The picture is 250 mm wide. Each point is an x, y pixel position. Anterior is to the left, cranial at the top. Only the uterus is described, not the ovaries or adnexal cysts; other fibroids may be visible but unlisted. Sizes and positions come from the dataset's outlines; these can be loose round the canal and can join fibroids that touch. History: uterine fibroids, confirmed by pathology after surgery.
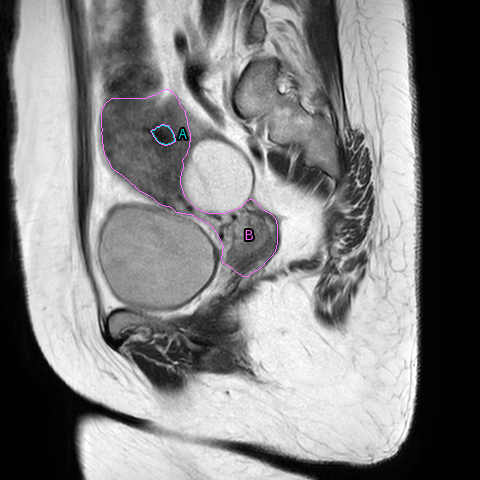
MRI of the uterus, T2-weighted sagittal image, with lettered outlines.
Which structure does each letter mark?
A: leiomyoma
B: myometrium
The plane lies through the lateral part of the uterus. A 14 x 10 mm intramural leiomyoma is seen at (163, 134). It is hypointense to the myometrium on T2.